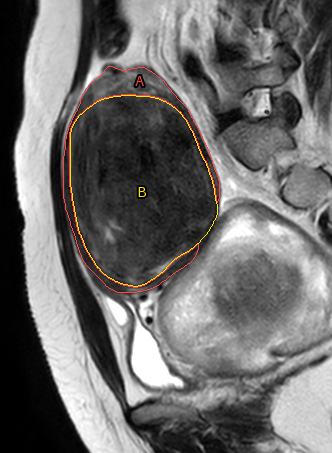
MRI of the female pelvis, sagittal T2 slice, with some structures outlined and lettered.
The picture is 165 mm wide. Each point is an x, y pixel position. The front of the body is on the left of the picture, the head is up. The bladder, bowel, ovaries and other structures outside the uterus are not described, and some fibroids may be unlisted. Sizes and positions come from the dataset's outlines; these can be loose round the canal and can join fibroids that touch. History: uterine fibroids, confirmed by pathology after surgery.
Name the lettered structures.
A: myometrium
B: fibroid
Level: through the lateral part of the uterus. There is a 96 x 72 mm intramural/subserosal fibroid. It bulges the serosal contour. It is hypointense to the myometrium on T2.